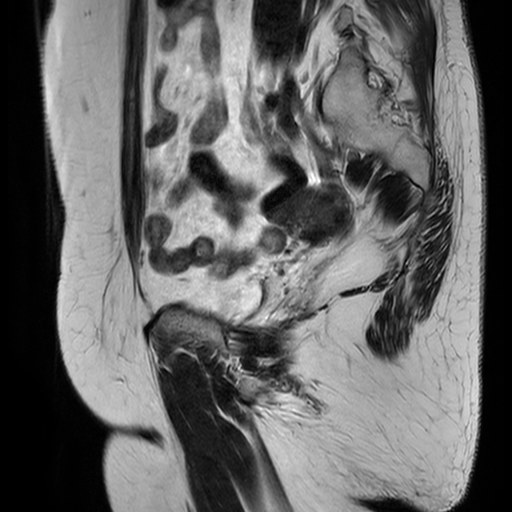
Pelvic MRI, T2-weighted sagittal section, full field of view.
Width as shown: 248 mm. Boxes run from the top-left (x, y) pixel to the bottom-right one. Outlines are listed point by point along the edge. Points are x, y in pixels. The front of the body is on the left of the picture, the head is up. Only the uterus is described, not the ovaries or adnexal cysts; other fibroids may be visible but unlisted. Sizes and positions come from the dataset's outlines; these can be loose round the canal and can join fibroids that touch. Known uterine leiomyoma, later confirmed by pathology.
This image runs through the lateral part of the uterus, away from the endometrium. At least two myomas are seen. Myoma 1 at (314, 235): 17 x 10 mm, intramural/subserosal. Myoma 2 at (342, 215): 13 x 8 mm, intramural. Both are hypointense to the myometrium on T2. Myoma 1 bulges the serosal contour.